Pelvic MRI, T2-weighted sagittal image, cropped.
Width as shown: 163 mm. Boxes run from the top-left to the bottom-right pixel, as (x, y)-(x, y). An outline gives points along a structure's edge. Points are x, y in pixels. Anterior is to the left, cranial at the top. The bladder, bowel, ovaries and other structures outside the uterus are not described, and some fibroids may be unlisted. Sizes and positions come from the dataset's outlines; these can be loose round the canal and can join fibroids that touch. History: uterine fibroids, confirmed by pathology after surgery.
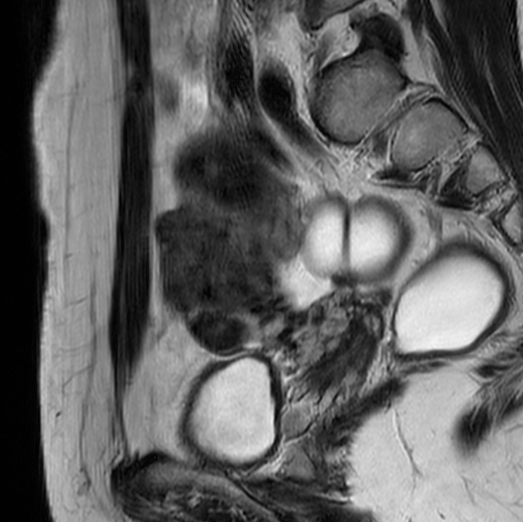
This image runs through the lateral part of the uterus. At least two leiomyomas are seen. Leiomyoma 1: 2.9 x 2.1 cm, T2 hypointense to the myometrium. Leiomyoma 2: 1.9 x 1.3 cm, intramural/subserosal.
The whole uterus is seen at box (155, 129)-(301, 355).
Leiomyoma 1 occupies box (177, 138)-(266, 208).
Leiomyoma 2 lies at box (187, 315)-(246, 355).